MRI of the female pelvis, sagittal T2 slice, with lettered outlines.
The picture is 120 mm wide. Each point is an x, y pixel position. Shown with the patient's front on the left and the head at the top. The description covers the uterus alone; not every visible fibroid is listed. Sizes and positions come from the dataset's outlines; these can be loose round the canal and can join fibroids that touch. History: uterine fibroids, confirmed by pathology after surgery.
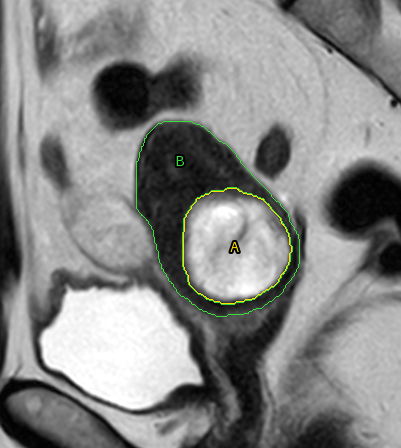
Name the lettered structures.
A: fibroid
B: myometrium
The slice passes through the lateral part of the uterus. There is a 35 x 33 mm intramural/subserosal fibroid.